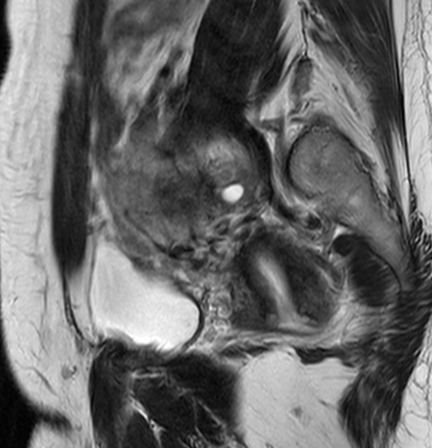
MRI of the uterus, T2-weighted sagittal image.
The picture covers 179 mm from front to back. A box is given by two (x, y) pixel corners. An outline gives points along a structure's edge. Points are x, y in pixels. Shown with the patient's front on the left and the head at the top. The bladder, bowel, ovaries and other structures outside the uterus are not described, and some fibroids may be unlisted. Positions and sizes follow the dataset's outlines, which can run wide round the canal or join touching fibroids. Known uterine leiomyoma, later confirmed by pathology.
The plane lies through the endocervical canal, with the endometrium out of plane. There is a 2.7 x 2.5 cm fibroid at (188, 194). It is larger on neighboring slices. On T2 it is hypointense relative to the myometrium.